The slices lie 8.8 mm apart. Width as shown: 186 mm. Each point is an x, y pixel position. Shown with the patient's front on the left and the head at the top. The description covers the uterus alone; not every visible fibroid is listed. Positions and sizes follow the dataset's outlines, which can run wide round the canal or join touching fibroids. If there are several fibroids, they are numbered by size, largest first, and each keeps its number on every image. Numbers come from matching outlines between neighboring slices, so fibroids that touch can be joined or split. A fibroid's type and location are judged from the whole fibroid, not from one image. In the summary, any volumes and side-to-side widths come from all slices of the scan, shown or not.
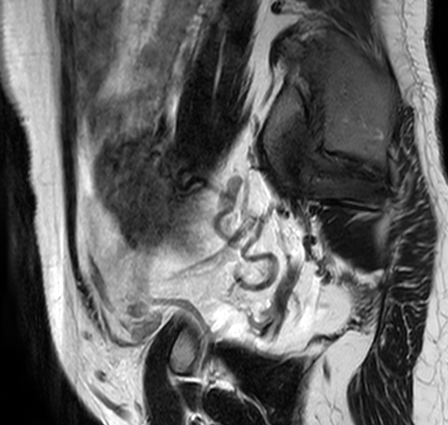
Pelvic MRI: 9 sagittal T2 slices, from the patient's right to left.
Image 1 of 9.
The plane lies through the right lateral part of the uterus.
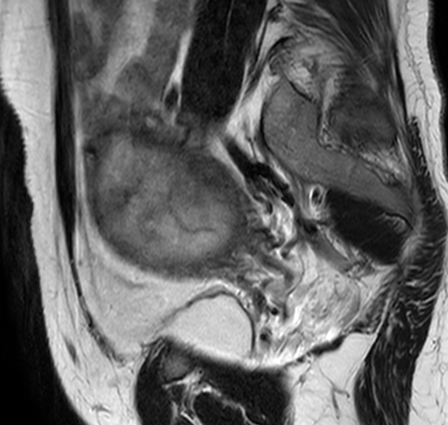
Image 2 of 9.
The plane lies through the right lateral part of the uterus, away from the endometrium. A 6.4 x 4.4 cm transmural (submucosal/subserosal) fibroid is seen.
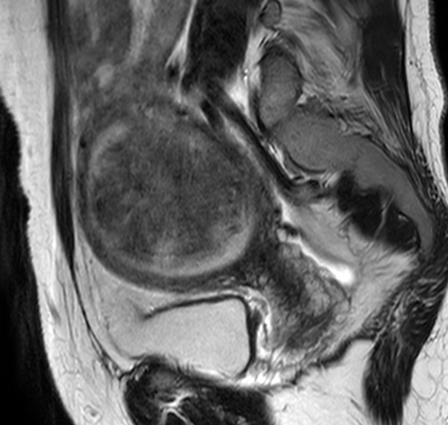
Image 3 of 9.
The slice passes through the myometrium, with the endometrium out of plane. There is a 7.8 x 6.4 cm transmural (submucosal/subserosal) fibroid.
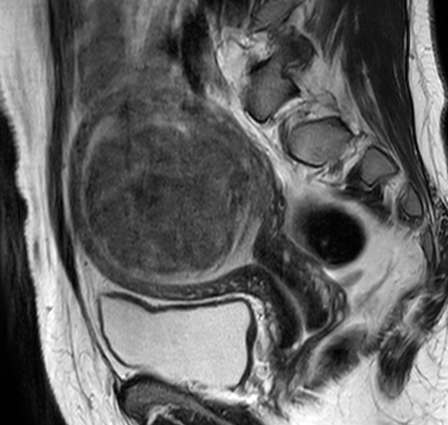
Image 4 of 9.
The plane lies along the endocervical canal and up the endometrial canal. A 7.4 x 6.8 cm transmural (submucosal/subserosal) fibroid is seen. It is T2 isointense to the myometrium.
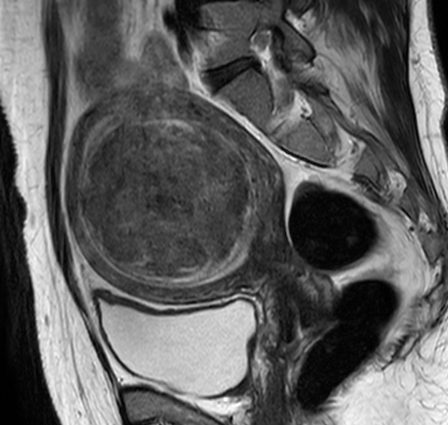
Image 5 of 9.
The slice passes through the endocervical canal, with the endometrium out of plane. There is an 8.2 x 7.1 cm transmural (submucosal/subserosal) fibroid. It is T2 isointense to the myometrium.
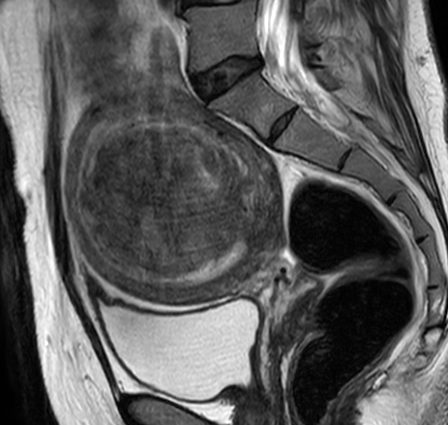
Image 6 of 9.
The plane lies through the left lateral part of the uterus. There is a 7.8 x 7.2 cm transmural (submucosal/subserosal) fibroid. It is about isointense to the myometrium on T2.
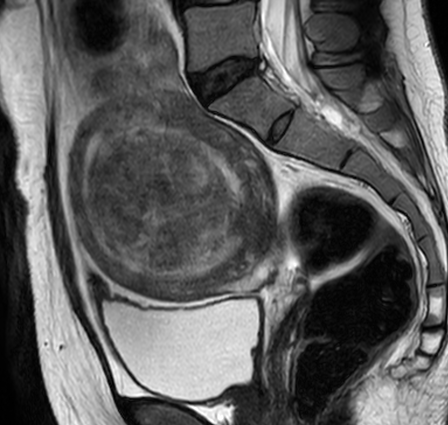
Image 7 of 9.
Level: through the left lateral part of the uterus. There is a 7.7 x 6.4 cm transmural (submucosal/subserosal) fibroid.
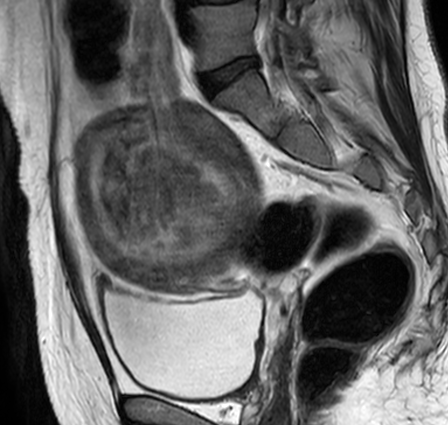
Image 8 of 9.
Level: through the left lateral part of the uterus, away from the endometrium. A transmural (submucosal/subserosal) fibroid measures 7.0 x 6.1 cm.
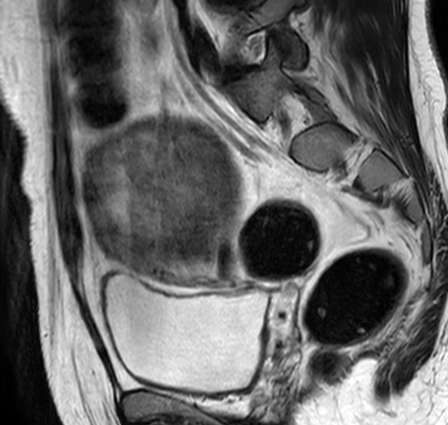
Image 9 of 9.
This image runs through the left lateral part of the uterus. A 4.6 x 4.5 cm transmural (submucosal/subserosal) fibroid is seen. It is larger on neighboring slices.
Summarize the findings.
Uterine size with any fibroids: about 13.4 x 8.5 x 7.9 cm, 410 mL. One fibroid is recorded. The fibroid (image 5): 8.2 x 7.1 x 7.0 cm, transmural (submucosal/subserosal), T2 isointense to the myometrium. The diagnosis of leiomyoma was confirmed by pathology.